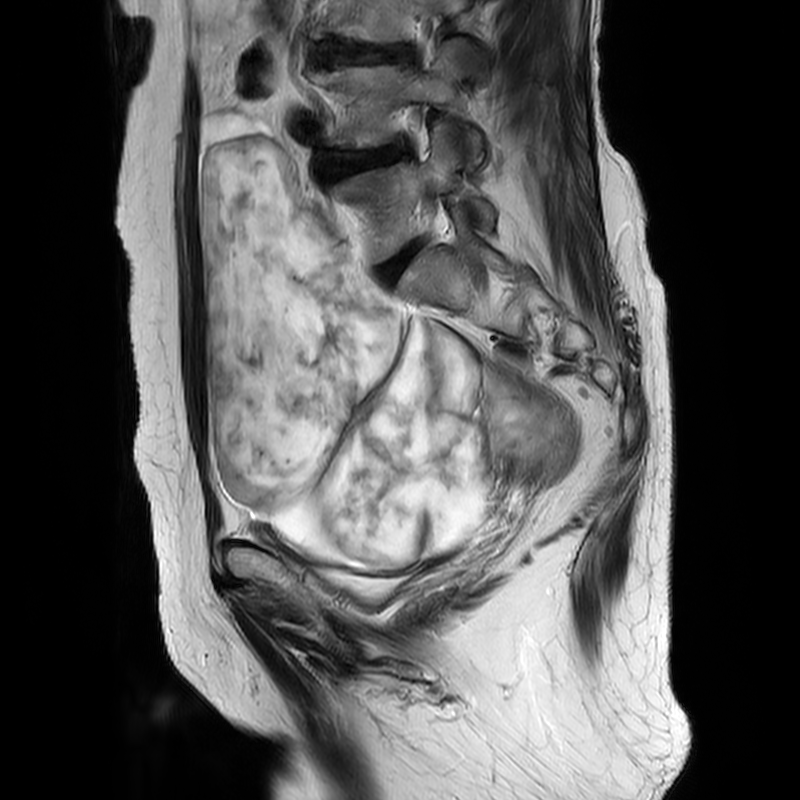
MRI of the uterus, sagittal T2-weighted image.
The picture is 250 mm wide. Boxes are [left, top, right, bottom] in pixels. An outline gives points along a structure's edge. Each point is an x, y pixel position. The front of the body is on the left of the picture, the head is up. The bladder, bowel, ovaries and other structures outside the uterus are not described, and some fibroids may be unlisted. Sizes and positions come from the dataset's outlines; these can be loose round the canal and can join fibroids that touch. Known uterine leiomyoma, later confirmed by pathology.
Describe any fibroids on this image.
There is a 15.9 x 9.6 cm fibroid. It has heterogeneous T2 signal.
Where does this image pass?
The plane lies through a fibroid, away from the endometrium.
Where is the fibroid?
Box [201, 111, 585, 564].